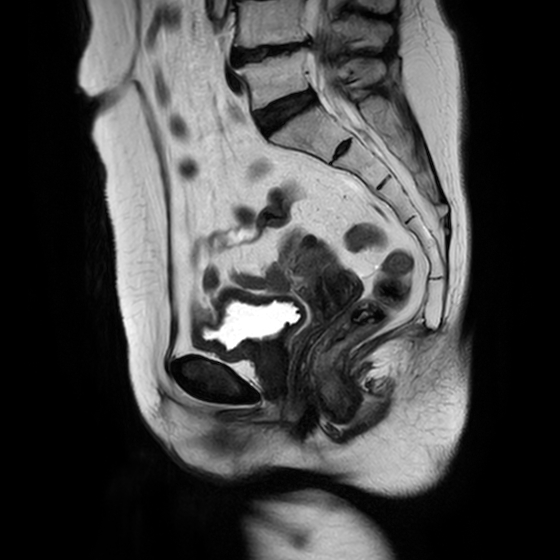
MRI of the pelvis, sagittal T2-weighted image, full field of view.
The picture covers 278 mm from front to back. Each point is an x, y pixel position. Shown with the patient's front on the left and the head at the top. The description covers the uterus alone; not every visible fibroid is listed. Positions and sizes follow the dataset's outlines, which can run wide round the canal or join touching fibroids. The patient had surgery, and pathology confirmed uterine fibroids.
The slice passes through the cervix and its canal but beside the endometrium. An intramural/subserosal fibroid measures 9 x 8 mm. It lies mostly within the myometrium and has a subserosal part.
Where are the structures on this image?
Myometrium: (305, 269).
The endocervical canal lies at (324, 285).
The fibroid lies at (309, 241).